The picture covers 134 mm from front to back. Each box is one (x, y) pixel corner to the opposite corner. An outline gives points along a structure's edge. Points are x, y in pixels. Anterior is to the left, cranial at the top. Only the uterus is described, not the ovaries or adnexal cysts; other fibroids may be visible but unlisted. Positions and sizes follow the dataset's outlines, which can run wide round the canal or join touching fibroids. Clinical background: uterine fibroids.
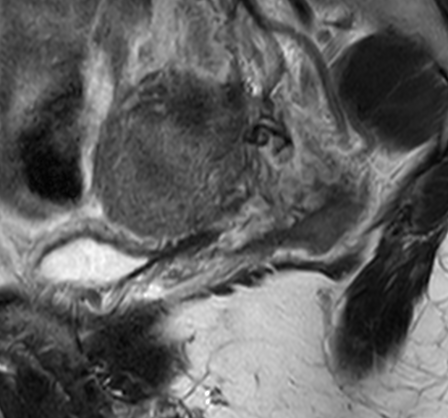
MRI of the female pelvis, T2-weighted sagittal image, cropped.
The slice passes through the lateral part of the uterus. An intramural myoma measures 24 x 15 mm. It lies within the myometrium and reaches the serosal surface. It is T2 hypointense to the myometrium.
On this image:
- Uterus: outline 162,70 191,71 270,105 259,178 245,199 172,238 114,222 96,183 102,123 133,88
- Myoma: outline 223,84 233,86 246,102 241,120 235,128 223,133 201,135 181,130 170,117 169,99 173,94 190,89 209,91